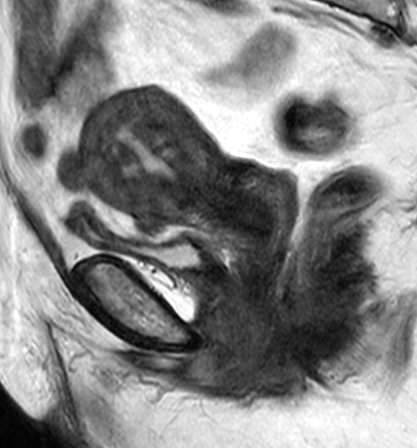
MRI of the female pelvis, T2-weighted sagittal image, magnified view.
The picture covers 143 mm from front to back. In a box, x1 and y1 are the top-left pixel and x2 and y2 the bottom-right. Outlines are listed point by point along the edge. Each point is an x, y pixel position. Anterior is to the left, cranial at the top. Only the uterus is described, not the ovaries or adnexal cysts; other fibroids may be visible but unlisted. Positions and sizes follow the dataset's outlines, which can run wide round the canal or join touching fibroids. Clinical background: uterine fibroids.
The plane lies through the endometrial canal. A 12 x 8 mm intramural/subserosal leiomyoma is seen in the anterior body just above the isthmus. It is about isointense to the myometrium on T2.
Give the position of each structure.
The uterus occupies box x1=79 y1=86 x2=293 y2=271.
The endometrial canal occupies outline 121,126 171,169 173,175 172,179 158,171 148,171 141,158 117,138 117,133.
The leiomyoma is seen at box x1=132 y1=213 x2=165 y2=234.